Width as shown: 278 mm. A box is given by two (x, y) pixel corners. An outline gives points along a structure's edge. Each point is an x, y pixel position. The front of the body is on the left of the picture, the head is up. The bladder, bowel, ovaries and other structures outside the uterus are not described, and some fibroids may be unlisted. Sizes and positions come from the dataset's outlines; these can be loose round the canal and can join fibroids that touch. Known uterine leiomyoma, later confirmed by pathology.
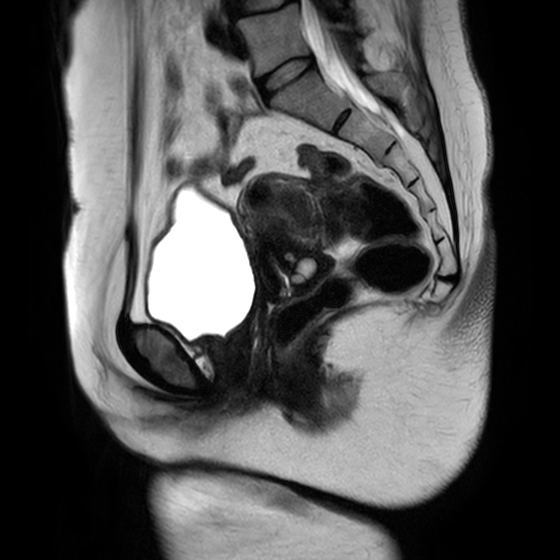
Pelvic MRI, sagittal T2-weighted image.
The plane lies through the endocervical canal, with the endometrium out of plane. There is a 1.4 x 1.3 cm fibroid. It is T2 hypointense to the myometrium. At least three nabothian cysts are seen, the largest 1.2 cm.
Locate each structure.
The uterus with any fibroids lies at box (238, 173)-(342, 304).
Endocervical canal: outline (271, 255) (276, 261) (279, 268) (282, 271) (288, 272) (289, 286) (291, 289) (291, 294) (288, 296) (280, 295) (283, 289) (283, 282) (274, 269).
Fibroid: box (249, 180)-(273, 207).
Nabothian cyst 1 is seen at box (295, 258)-(317, 278).
Nabothian cyst 2 occupies box (291, 275)-(303, 283).
Nabothian cyst 3 is seen at box (285, 253)-(292, 260).